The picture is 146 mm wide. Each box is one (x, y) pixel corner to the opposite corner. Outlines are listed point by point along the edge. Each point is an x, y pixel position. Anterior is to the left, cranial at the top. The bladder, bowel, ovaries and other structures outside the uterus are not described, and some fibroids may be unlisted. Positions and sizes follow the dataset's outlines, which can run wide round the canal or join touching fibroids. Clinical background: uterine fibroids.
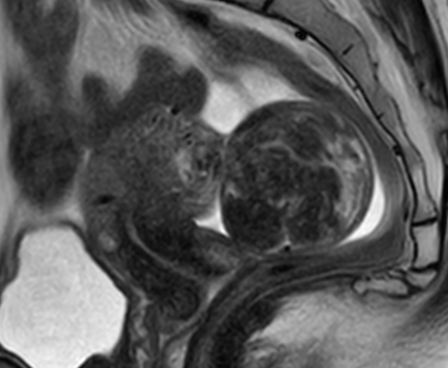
MRI of the pelvis, sagittal T2 slice.
The plane lies through the cervix and its canal but beside the endometrium. A subserosal leiomyoma measures 5.5 x 5.2 cm. It is mostly exophytic. It has heterogeneous T2 signal.